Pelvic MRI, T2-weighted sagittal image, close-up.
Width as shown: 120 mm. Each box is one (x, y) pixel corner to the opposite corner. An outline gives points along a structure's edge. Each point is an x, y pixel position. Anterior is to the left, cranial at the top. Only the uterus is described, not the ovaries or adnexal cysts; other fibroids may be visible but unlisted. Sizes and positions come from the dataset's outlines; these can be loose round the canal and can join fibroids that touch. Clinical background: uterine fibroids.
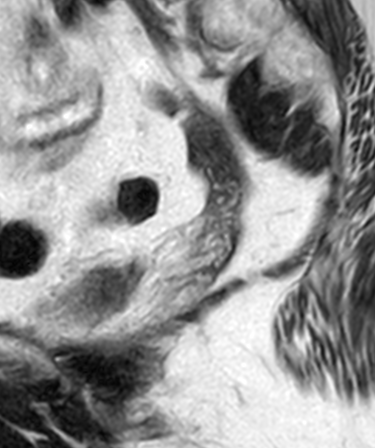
This image runs through the lateral part of the uterus, away from the endometrium.
[{"name": "uterus", "at": "outline 196,114 223,128 229,146 229,160 224,163 205,167 188,156 185,131 191,117"}]